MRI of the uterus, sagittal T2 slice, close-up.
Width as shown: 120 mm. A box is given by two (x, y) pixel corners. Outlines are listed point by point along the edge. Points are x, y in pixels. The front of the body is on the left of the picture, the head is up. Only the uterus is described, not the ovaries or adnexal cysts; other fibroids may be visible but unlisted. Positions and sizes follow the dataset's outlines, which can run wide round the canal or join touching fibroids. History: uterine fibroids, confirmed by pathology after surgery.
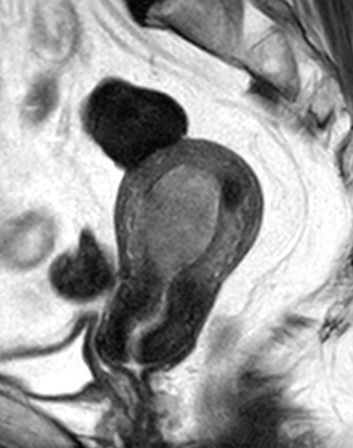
The plane lies along the endocervical canal and up the endometrial canal. A fibroid in the posterior fundus at (232, 190) measures 13 x 7 mm. On T2 it is hypointense relative to the myometrium.